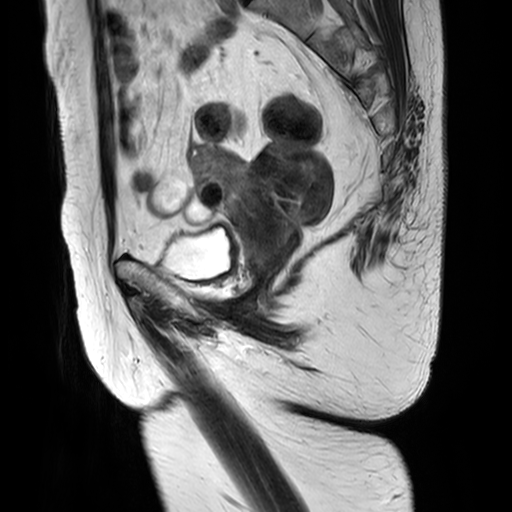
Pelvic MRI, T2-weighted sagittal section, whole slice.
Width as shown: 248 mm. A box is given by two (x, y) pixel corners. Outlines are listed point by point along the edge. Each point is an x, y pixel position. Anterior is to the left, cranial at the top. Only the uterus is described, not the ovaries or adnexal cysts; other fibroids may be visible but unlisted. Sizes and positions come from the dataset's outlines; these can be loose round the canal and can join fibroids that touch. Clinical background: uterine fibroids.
Level: through the canal at the isthmus. Two myomas are recorded on this image. Myoma 1 at (301, 180): 46 x 35 mm. Myoma 2 at (211, 195): 13 x 11 mm, intramural/subserosal, T2 hypointense to the myometrium.